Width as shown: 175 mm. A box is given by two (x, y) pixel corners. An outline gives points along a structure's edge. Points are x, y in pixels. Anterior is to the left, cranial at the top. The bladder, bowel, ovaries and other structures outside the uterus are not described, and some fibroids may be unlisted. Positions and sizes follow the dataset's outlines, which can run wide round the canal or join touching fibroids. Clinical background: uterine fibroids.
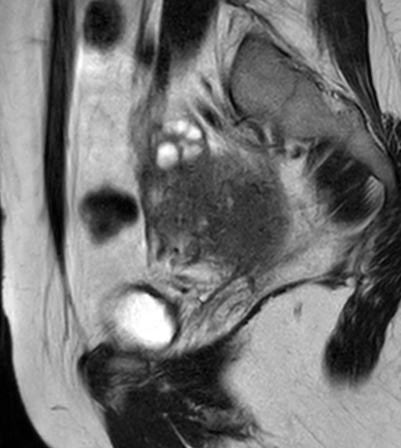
MRI of the uterus, T2-weighted sagittal section, cropped.
The plane lies through the lateral part of the uterus, away from the endometrium.
[{"name": "uterus", "at": "outline (195, 159) (251, 163) (279, 185) (288, 226) (270, 266) (218, 269) (174, 255) (154, 238) (141, 214) (141, 188) (163, 168)"}]